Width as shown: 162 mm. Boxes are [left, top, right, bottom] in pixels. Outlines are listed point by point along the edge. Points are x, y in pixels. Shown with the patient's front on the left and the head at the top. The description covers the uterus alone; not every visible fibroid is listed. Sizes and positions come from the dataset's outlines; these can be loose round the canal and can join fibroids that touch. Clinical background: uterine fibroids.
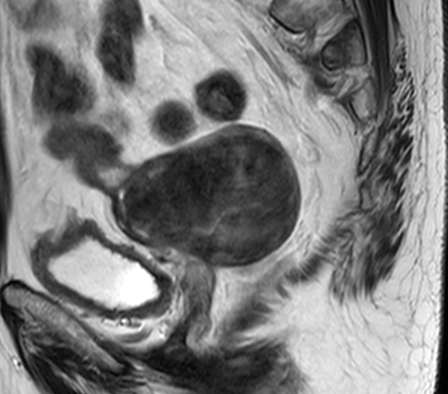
Pelvic MRI, sagittal T2-weighted image, magnified view.
This image runs through a fibroid, away from the endometrium. A 6.9 x 5.2 cm fibroid is seen.